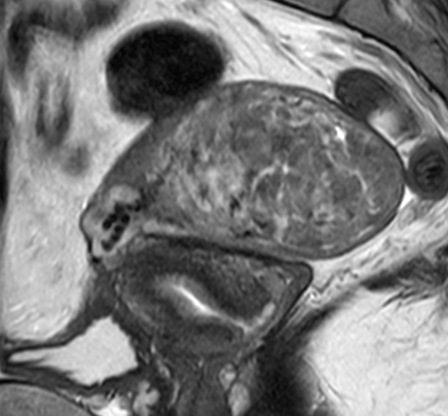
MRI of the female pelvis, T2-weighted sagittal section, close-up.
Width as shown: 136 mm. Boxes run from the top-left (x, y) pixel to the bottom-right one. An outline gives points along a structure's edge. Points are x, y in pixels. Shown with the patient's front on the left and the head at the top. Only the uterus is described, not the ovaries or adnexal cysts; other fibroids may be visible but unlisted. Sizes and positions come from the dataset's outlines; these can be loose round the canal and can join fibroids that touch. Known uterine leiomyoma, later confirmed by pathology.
This image runs through the endocervical canal, with the endometrium out of plane. A 77 x 52 mm fibroid is seen. It has intermediate T2 signal.